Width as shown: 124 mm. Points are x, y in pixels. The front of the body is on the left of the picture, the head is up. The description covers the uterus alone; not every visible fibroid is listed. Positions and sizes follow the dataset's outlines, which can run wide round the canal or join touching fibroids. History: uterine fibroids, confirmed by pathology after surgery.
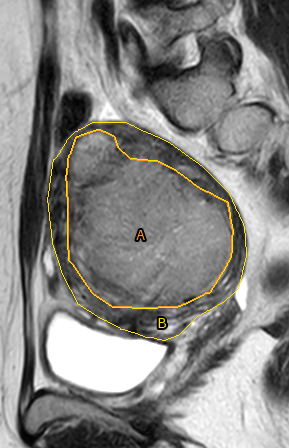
MRI of the pelvis, T2-weighted sagittal image, with lettered outlines.
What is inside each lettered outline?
A: leiomyoma
B: myometrium
Level: through the lateral part of the uterus, away from the endometrium. There is an 8.8 x 7.0 cm leiomyoma. It has intermediate T2 signal.